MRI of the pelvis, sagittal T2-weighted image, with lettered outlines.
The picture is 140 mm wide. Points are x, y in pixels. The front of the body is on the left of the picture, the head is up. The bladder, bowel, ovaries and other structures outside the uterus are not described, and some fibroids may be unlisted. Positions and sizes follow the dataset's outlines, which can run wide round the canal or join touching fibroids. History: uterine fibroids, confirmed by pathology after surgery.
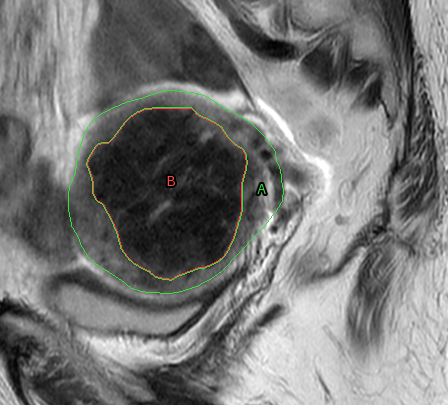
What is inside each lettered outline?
A: myometrium
B: myoma
This image runs through the lateral part of the uterus, away from the endometrium. A myoma measures 54 x 50 mm. It is T2 hypointense to the myometrium.